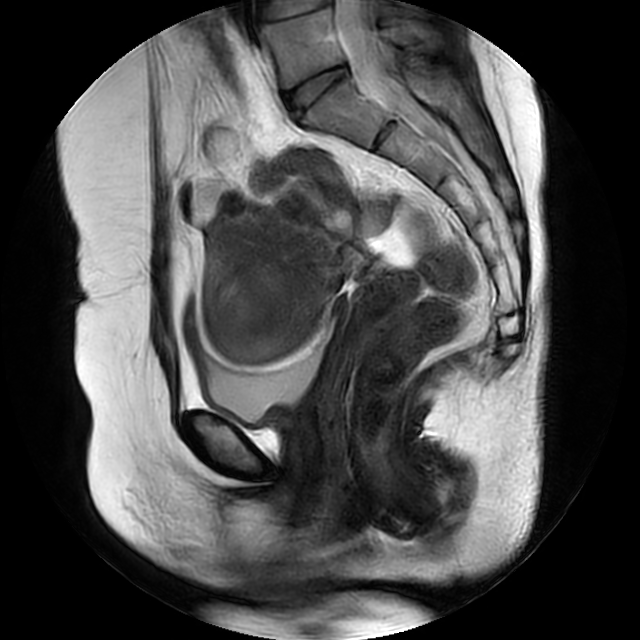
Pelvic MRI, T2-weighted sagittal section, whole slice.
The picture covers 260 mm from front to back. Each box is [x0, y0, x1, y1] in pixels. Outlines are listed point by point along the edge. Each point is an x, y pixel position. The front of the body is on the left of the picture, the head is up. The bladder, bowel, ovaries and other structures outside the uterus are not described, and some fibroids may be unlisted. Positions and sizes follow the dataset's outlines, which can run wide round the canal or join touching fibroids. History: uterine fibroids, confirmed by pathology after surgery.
The slice passes through the edge of the endometrial canal. Three myomas are recorded on this image. Myoma 1: 48 x 40 mm, in the anterior uterine body, T2 isointense to the myometrium. Myoma 2: 18 x 12 mm, in the posterior body. Myoma 3: 11 x 10 mm, subserosal, off the fundus, T2 hypointense to the myometrium.
[{"name": "uterus (part 1)", "at": "outline 227,192 239,195 246,208 274,213 289,197 305,198 318,212 318,226 350,242 347,277 321,305 318,321 301,345 252,364 223,355 206,323 205,228 222,213"}, {"name": "uterus (part 2)", "at": "outline 394,270 416,273 419,278 416,293 384,312 375,315 359,312 357,304 364,287 383,272"}, {"name": "endometrial canal", "at": "outline 238,237 239,237 240,238 242,238 243,239 245,239 248,241 251,241 254,243 254,245 253,245"}, {"name": "myoma 1", "at": "outline 259,261 281,261 302,271 319,294 321,312 300,346 270,360 242,364 218,350 206,314 222,281"}, {"name": "myoma 2", "at": "outline 289,197 302,197 312,203 318,212 317,219 309,225 296,225 286,221 280,216 277,206"}, {"name": "myoma 3", "at": "box [221, 192, 243, 216]"}]